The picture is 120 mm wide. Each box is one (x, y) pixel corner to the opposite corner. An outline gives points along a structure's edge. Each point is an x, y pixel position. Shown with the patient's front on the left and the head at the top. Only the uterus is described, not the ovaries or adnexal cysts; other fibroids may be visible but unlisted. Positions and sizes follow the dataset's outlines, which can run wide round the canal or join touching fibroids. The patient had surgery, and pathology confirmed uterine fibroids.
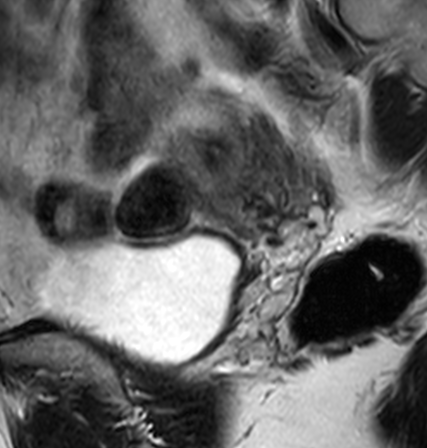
MRI of the pelvis, T2-weighted sagittal section, cropped.
Level: through the edge of the endometrial canal. A subserosal fibroid off the anterior body at (154, 204) measures 24 x 18 mm. It is hypointense to the myometrium on T2.